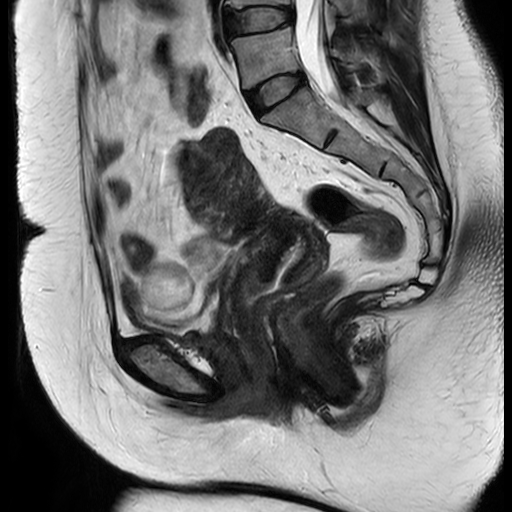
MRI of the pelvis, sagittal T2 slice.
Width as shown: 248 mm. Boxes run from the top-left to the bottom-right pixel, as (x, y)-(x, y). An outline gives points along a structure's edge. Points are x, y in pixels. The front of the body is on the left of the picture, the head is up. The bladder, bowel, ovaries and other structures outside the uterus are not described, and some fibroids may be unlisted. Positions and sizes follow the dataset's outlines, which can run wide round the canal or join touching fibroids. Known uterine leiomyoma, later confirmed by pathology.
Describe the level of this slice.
Level: through the endocervical canal, with the endometrium out of plane.
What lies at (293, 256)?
Endocervical canal.
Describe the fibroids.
An intramural/subserosal leiomyoma at (221, 144) measures 2.0 x 1.8 cm. It lies mostly within the myometrium and has a subserosal part. It is T2 isointense to the myometrium.
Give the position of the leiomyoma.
Box (200, 128)-(238, 166).